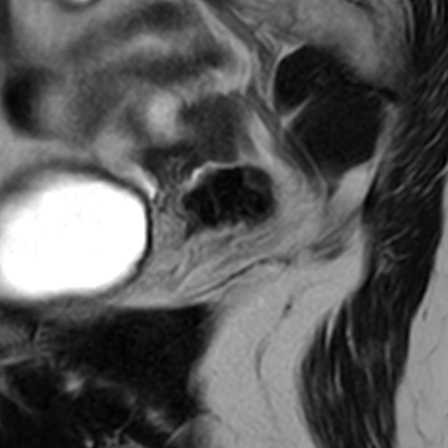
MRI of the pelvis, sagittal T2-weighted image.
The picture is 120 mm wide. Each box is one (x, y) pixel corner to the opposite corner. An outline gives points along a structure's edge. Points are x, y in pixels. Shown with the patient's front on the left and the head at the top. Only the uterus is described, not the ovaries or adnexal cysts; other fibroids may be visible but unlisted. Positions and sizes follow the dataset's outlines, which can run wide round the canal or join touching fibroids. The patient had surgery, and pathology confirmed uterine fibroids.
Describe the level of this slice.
The slice passes through fibroid tissue at the edge of the uterus.
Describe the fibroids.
There is a 10 x 7 mm leiomyoma at (163, 163). This slice cuts it off-center.
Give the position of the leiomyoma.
Box (148, 150) to (180, 179).